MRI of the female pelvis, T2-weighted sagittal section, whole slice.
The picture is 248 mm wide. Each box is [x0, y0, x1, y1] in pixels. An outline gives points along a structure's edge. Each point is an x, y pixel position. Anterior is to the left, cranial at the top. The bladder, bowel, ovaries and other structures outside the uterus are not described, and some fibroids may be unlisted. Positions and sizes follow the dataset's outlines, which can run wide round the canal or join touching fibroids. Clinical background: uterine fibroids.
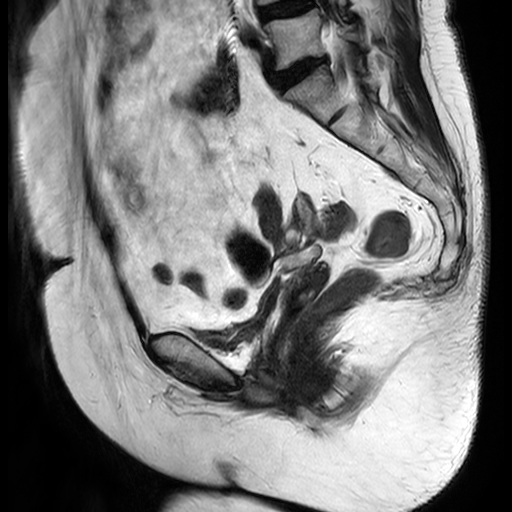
The plane lies through the cervix.
The cervix occupies outline 321,269 329,271 328,277 322,287 301,307 297,309 289,309 284,303 284,292 286,288 300,277.